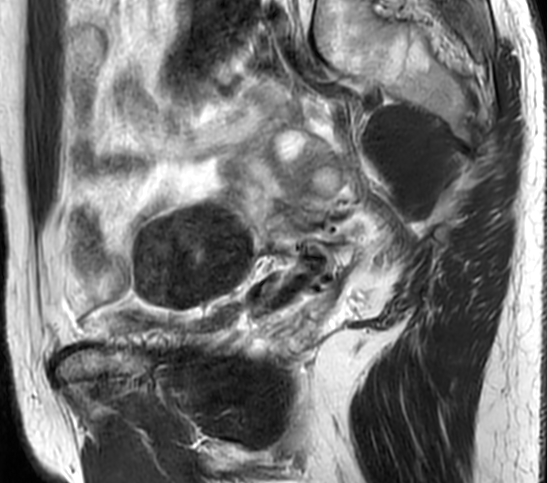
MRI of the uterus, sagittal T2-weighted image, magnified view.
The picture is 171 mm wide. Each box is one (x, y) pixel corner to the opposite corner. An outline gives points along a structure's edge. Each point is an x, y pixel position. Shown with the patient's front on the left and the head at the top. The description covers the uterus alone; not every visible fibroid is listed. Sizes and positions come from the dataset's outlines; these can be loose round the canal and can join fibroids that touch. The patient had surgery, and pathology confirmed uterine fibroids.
Level: through a fibroid, away from the endometrium. A leiomyoma measures 4.1 x 3.2 cm. It is T2 hypointense to the myometrium.
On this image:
- Leiomyoma: outline 210,202 233,210 248,232 253,255 245,276 225,293 185,309 138,297 133,288 134,250 144,227 180,207